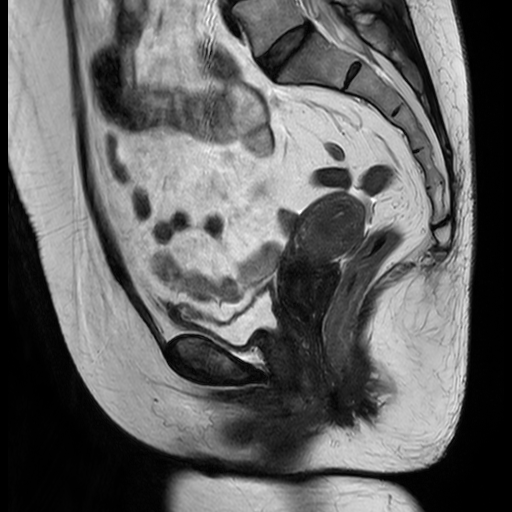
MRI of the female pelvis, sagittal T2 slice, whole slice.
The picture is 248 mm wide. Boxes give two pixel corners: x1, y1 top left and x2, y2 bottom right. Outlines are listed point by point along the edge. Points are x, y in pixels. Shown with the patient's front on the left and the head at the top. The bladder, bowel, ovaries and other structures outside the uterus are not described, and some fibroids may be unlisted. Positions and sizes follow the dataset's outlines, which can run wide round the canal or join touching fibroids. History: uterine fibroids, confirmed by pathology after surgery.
The slice passes through the endocervical canal and the edge of the endometrial canal.
[{"name": "uterus with any fibroids", "at": "outline 336,193 359,202 361,228 345,250 326,261 328,270 315,299 314,318 305,322 282,299 280,266 299,214 314,201"}, {"name": "endocervical canal", "at": "outline 299,281 300,283 300,295 303,300 310,306 309,307 301,302 296,296 296,291 298,288 298,282"}, {"name": "endometrium", "at": "outline 340,212 343,212 343,214 332,218"}]